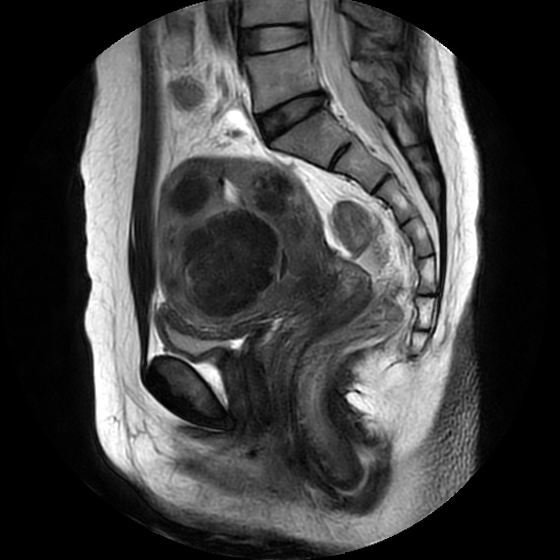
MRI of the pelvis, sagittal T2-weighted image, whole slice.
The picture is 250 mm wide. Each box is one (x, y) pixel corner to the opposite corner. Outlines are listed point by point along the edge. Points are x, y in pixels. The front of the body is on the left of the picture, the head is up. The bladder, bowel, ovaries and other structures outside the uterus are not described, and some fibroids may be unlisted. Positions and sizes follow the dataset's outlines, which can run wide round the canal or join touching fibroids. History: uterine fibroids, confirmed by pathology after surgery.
Level: through the body of the uterus and its endometrium. At least four leiomyomas are seen. Leiomyoma 1 at (230, 260): 5.0 x 4.2 cm, in the anterior uterine body, T2 hypointense to the myometrium. Leiomyoma 2 at (194, 190): 2.2 x 1.9 cm, in the anterior fundus, T2 hypointense to the myometrium. Leiomyoma 3 at (269, 196): 2.1 x 1.8 cm, intramural, in the posterior body, T2 hypointense to the myometrium. Leiomyoma 4 at (171, 284): 7 x 7 mm, in the anterior uterine body.